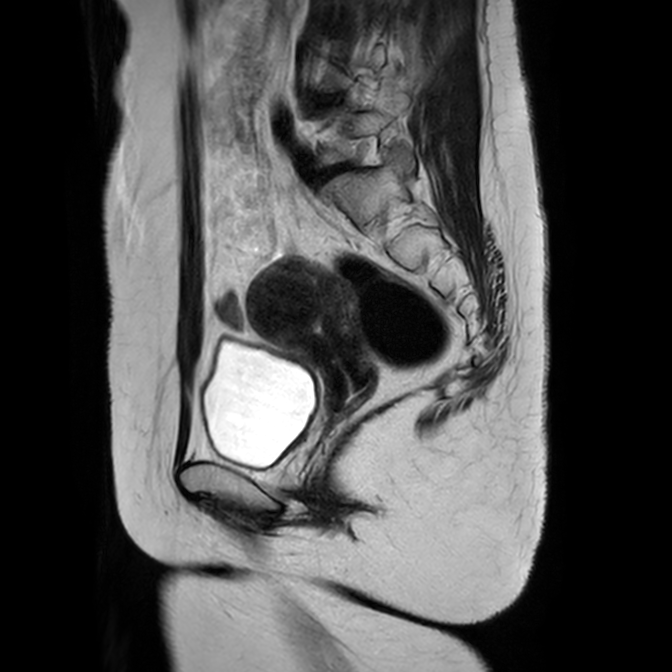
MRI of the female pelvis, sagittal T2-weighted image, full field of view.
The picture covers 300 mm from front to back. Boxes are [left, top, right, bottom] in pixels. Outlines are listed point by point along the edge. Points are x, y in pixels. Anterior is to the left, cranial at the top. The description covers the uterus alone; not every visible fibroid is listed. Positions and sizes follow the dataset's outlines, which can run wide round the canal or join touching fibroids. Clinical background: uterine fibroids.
The slice passes through the endocervical canal and the edge of the endometrial canal. A 31 x 30 mm intramural fibroid is seen in the anterior uterine body.
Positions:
- Uterus with any fibroids: outline 286,255 306,257 336,274 350,329 368,360 366,384 338,411 324,405 322,379 311,361 264,339 248,319 251,282
- Endocervical canal: outline 336,356 339,360 340,366 348,373 352,380 353,384 353,393 352,395 349,394 347,379 339,366 339,362
- Endometrial canal (part 1): box [312, 314, 324, 336]
- Endometrial canal (part 2): outline 307,272 315,278 316,280 316,286 315,286 307,277 306,277
- Fibroid: outline 280,271 304,276 319,292 320,310 312,326 304,332 274,334 255,319 254,300 260,286